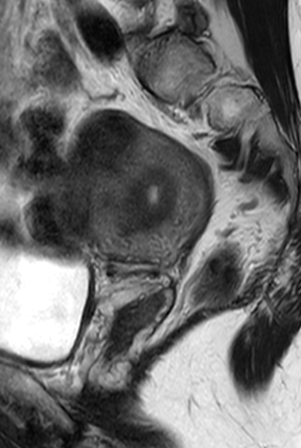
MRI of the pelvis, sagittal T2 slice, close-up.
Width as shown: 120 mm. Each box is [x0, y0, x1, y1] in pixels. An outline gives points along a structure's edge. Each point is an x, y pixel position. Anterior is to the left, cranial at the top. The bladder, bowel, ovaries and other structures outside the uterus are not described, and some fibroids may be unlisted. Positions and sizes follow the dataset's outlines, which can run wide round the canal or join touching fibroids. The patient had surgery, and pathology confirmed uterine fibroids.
The slice passes through the edge of the endometrial canal. There is a 2.4 x 1.8 cm intramural/subserosal fibroid at the fundus at (107, 138). On T2 it is hypointense relative to the myometrium.